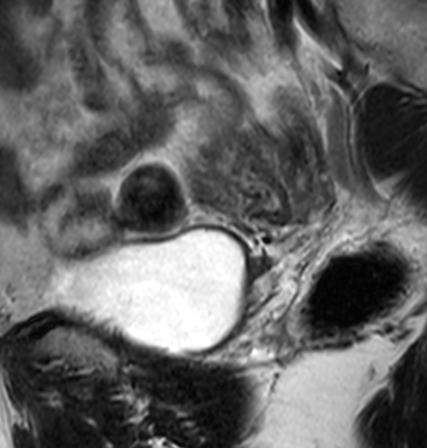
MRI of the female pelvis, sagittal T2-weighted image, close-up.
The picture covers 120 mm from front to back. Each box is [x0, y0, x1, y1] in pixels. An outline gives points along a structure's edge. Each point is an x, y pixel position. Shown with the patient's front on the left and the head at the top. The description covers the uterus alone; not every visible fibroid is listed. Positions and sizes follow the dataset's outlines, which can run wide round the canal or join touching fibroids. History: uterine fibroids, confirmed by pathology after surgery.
Findings: Level: through fibroid tissue at the edge of the uterus. A 2.0 x 1.9 cm fibroid is seen at (150, 197). On T2 it is hypointense relative to the myometrium.
Impression: Uterine fibroid, 2.0 x 1.9 cm in this plane.